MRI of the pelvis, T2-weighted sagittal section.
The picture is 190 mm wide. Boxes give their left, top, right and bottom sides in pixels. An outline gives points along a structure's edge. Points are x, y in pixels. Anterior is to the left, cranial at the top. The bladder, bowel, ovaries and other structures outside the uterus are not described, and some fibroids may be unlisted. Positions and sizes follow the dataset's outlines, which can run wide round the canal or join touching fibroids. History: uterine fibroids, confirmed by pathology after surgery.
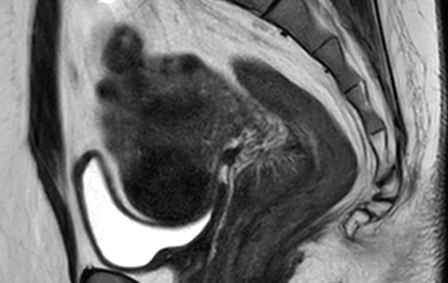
This image runs through the lateral part of the uterus, away from the endometrium. This slice shows at least three myomas. Myoma 1: 4.0 x 3.4 cm, intramural/subserosal. Myoma 2: 1.1 x 0.8 cm, intramural/subserosal. Myoma 3: 1.1 x 0.9 cm, intramural/subserosal. All are hypointense to the myometrium on T2. Myoma 1 bulges the serosal contour.
[{"name": "uterus with any fibroids", "at": "box left=95, top=54, right=307, bottom=223"}, {"name": "myoma 1", "at": "box left=120, top=145, right=211, bottom=223"}, {"name": "myoma 2", "at": "box left=97, top=81, right=118, bottom=102"}, {"name": "myoma 3", "at": "box left=180, top=54, right=201, bottom=71"}]